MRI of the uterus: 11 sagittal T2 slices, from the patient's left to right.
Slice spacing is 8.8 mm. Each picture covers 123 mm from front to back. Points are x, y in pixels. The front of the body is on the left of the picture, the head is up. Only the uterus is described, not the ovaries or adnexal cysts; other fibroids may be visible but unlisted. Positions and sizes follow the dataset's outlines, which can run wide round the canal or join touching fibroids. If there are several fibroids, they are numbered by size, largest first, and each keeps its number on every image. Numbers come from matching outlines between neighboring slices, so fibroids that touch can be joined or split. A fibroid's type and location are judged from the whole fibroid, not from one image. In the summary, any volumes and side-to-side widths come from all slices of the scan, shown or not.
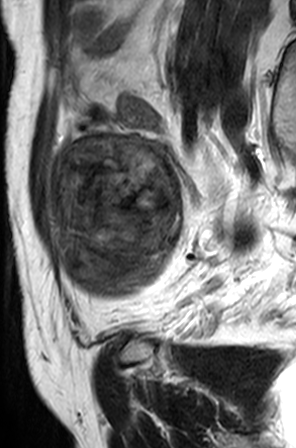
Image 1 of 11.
Level: through the left lateral part of the uterus. There is a 6.3 x 5.6 cm intramural/subserosal leiomyoma in the left lateral uterine body. It bulges the serosal contour.
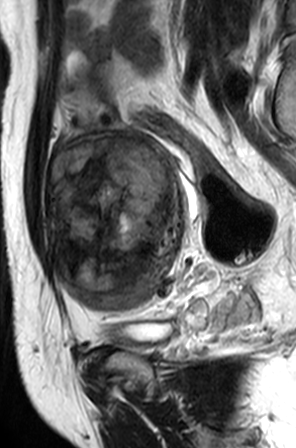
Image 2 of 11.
This image runs through the left lateral part of the uterus. There is a 6.7 x 5.5 cm intramural/subserosal leiomyoma in the left lateral body.
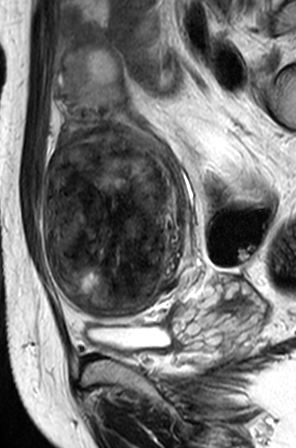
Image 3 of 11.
This image runs through the left lateral part of the uterus, away from the endometrium. An intramural/subserosal leiomyoma in the left lateral body measures 7.5 x 6.2 cm.
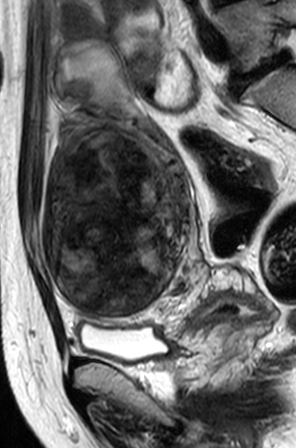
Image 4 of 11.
Level: through the left lateral part of the uterus. A 7.6 x 5.6 cm intramural/subserosal leiomyoma is seen in the left lateral uterine body.
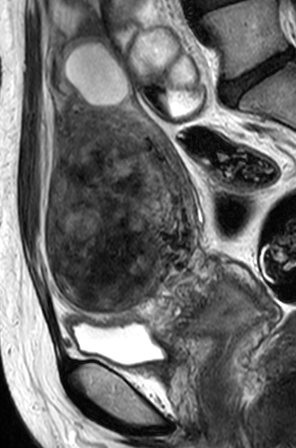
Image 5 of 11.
The slice passes through the left lateral part of the uterus, away from the endometrium. A 7.6 x 5.3 cm intramural/subserosal leiomyoma is seen in the left lateral body.
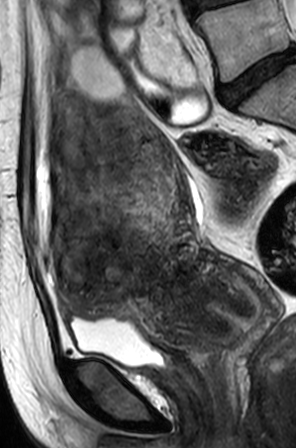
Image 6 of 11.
The plane lies through the endocervical canal, with the endometrium out of plane. There is a 3.0 x 2.5 cm leiomyoma in the left lateral body at (92, 270). This slice cuts it off-center.
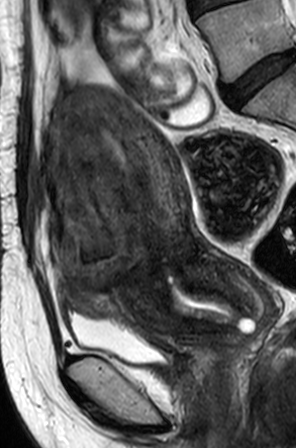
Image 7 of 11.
The slice passes through the endometrial and endocervical canals. In this plane the uterus measures 12.7 x 6.8 cm, leiomyomas included. A leiomyoma in the left lateral body measures 3.7 x 3.1 cm. There is a nabothian cyst of 8 mm.
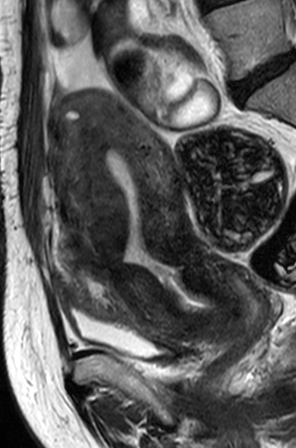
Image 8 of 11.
The plane lies through the body of the uterus and its endometrium. There is a 1.5 x 1.3 cm leiomyoma in the left lateral uterine body at (74, 248). It is larger on neighboring slices. The endometrium is about 7 mm thick on this image.
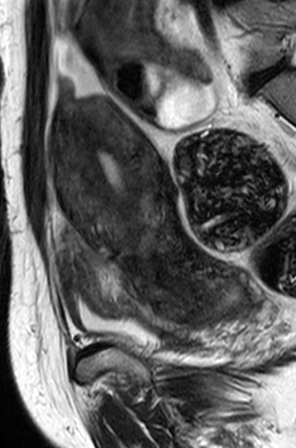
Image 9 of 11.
Level: through the body of the uterus and its endometrium.
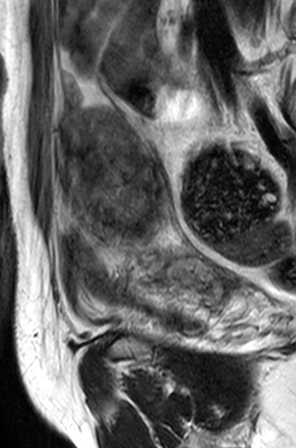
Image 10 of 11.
The plane lies through the right lateral part of the uterus.
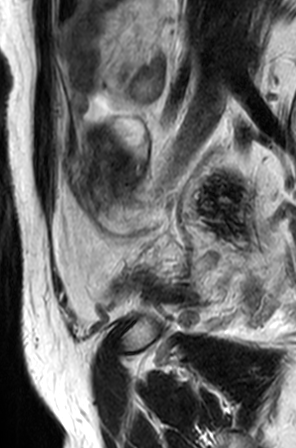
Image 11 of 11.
The plane lies through the right lateral part of the uterus, away from the endometrium.
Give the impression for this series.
- The uterus measures 12.7 x 6.8 cm on its largest sagittal section.
- One leiomyoma is recorded.
- The leiomyoma (image 4): 7.6 x 5.6 cm, intramural/subserosal, in the left lateral uterine body.
- One nabothian cyst of 8 mm.
- The diagnosis of leiomyoma was confirmed by pathology.